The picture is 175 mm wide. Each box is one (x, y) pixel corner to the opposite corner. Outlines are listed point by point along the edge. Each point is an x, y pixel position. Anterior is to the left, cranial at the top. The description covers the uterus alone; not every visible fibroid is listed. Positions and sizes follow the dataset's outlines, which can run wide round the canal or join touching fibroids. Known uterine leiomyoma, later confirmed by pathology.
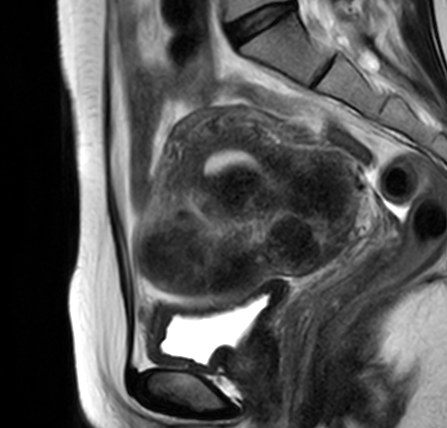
MRI of the pelvis, T2-weighted sagittal image, magnified view.
The plane lies through the endometrial canal. Four leiomyomas are recorded on this image. Leiomyoma 1 at (176, 257): 47 x 25 mm, at the anterior fundus, T2 hypointense to the myometrium. Leiomyoma 2 at (325, 194): 27 x 24 mm, T2 hypointense to the myometrium. Leiomyoma 3 at (290, 245): 23 x 22 mm, intramural, low in the anterior body, near the isthmus, T2 hypointense to the myometrium. Leiomyoma 4 at (247, 200): 19 x 18 mm, in the anterior uterine body. Leiomyoma 1 is larger on neighboring slices.